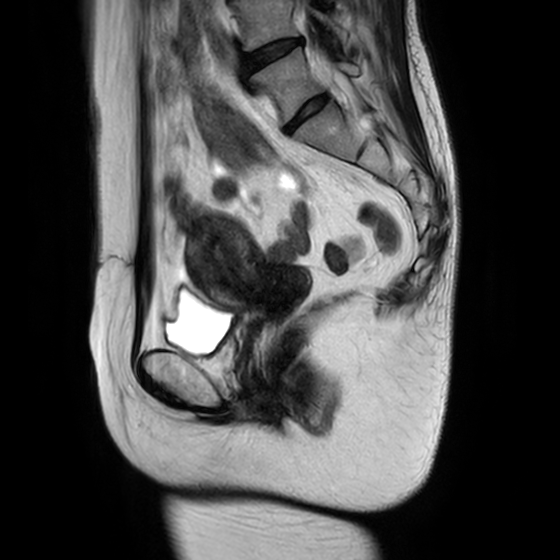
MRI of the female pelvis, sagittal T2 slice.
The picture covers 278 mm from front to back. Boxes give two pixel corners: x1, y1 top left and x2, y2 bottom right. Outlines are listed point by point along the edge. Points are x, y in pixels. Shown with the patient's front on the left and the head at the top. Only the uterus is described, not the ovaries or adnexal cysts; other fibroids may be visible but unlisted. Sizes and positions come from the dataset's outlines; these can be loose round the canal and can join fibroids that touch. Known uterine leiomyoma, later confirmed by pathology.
This image runs through the endometrial canal.
The uterus is seen at outline 203,216 231,221 246,229 255,238 267,264 296,267 306,273 306,291 284,318 274,319 258,308 216,303 190,280 184,258 185,235 190,225.
The endometrium occupies outline 217,246 218,246 218,249 222,254 223,262 229,275 230,280 221,261 216,258 215,249.